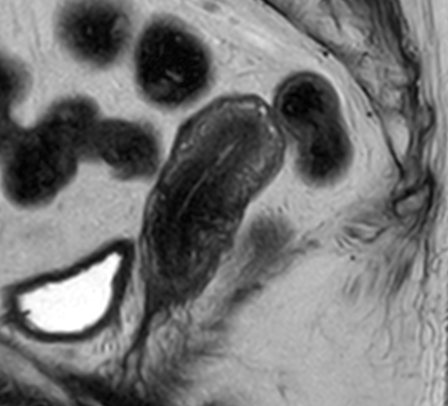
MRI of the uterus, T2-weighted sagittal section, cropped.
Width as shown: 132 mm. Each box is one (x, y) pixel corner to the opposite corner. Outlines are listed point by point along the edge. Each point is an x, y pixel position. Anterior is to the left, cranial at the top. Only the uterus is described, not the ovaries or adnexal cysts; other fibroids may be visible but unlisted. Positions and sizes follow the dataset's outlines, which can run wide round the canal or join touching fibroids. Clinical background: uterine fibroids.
The slice passes through the myometrium, at the margin of the endometrial canal. There is an 8 x 6 mm intramural/subserosal leiomyoma in the anterior uterine body.
The uterus with any fibroids is seen at outline 224,94 254,94 274,111 284,142 281,168 237,217 205,229 197,266 172,283 157,271 143,227 148,194 178,126.
Endometrial canal (part 1): outline 234,142 236,142 236,143 226,153 226,155 217,163 215,163 220,157 222,152.
The endometrial canal (part 2) is seen at outline 207,170 207,173 190,194 185,205 178,214 189,195.
The leiomyoma is seen at box (178, 123) to (194, 145).